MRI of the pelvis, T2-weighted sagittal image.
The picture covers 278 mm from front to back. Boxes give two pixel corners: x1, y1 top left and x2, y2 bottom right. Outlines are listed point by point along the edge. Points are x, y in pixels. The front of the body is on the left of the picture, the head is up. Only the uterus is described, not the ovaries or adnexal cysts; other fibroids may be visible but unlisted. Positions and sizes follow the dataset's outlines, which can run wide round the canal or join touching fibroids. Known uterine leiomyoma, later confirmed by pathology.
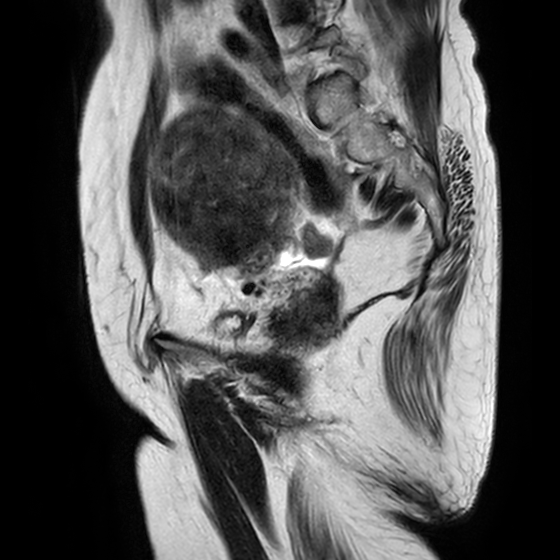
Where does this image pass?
The plane lies through the lateral part of the uterus.
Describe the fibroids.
A 6.8 x 5.6 cm intramural fibroid is seen.
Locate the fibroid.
Box x1=159 y1=131 x2=279 y2=251.